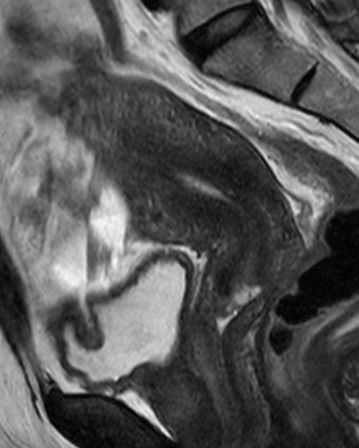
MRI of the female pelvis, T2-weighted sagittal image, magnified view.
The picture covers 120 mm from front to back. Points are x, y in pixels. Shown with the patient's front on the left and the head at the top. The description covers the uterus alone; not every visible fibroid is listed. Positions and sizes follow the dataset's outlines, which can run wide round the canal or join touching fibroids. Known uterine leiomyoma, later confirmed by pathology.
Findings: This image runs along the endocervical canal and up the endometrial canal. The uterus lies anteverted. The uterus is 98 x 54 mm on this image, fibroids included. This slice shows at least two fibroids. Fibroid 1: 5 x 5 mm, intramural, in the anterior body. Fibroid 2: 5 x 4 mm, intramural, in the anterior uterine body. At least two nabothian cysts are seen, the largest 5 mm.
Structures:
- Myometrium: (142, 138)
- Endocervical canal: (243, 280)
- Fibroid 1: (155, 215)
- Fibroid 2: (141, 212)
- Nabothian cyst 1: (242, 297)
- Nabothian cyst 2: (257, 290)
Impression: Uterine fibroids; the largest on this image measures 5 x 5 mm.